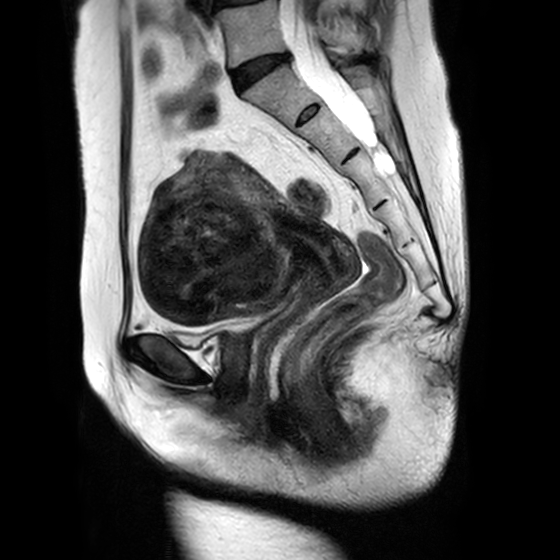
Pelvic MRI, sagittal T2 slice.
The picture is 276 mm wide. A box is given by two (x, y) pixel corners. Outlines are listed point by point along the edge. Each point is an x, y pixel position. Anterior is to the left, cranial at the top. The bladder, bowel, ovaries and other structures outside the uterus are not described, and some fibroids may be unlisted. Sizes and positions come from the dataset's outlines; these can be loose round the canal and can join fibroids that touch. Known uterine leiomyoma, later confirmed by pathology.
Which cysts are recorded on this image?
A 6 mm nabothian cyst is seen.
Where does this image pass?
This image runs through the endocervical canal, with the endometrium out of plane.
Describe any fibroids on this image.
Two myomas are recorded on this image. Myoma 1 at (198, 253): 70 x 62 mm, intramural, reaching the serosa. Myoma 2 at (165, 186): 14 x 6 mm, intramural/subserosal, T2 hypointense to the myometrium.
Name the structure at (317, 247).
Endocervical canal.
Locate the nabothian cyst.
Box (324, 246)-(330, 256).